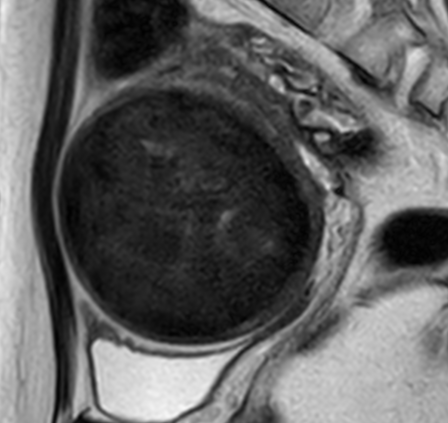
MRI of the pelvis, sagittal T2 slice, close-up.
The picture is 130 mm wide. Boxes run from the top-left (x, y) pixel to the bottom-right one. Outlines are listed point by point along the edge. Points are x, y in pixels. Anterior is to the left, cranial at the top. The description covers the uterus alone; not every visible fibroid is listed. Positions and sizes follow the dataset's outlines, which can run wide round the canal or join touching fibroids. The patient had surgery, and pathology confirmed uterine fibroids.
The plane lies through the lateral part of the uterus. A 7.5 x 7.0 cm intramural/subserosal fibroid is seen. It bulges the serosal contour. On T2 it is hypointense relative to the myometrium.